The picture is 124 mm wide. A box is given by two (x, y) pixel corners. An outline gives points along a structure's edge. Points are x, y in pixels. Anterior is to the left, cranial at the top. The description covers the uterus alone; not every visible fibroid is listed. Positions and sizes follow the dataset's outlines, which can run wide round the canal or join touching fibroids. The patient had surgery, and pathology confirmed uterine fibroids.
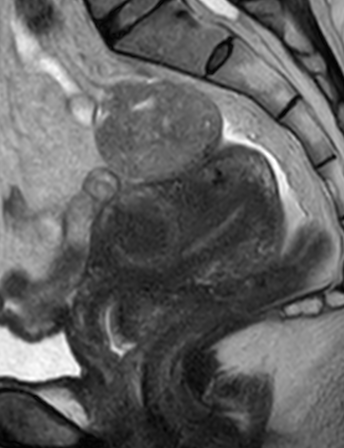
MRI of the pelvis, T2-weighted sagittal image.
This image runs through the endometrial and endocervical canals. The uterus lies retroverted. This slice shows at least two leiomyomas. Leiomyoma 1: 4.7 x 3.8 cm, subserosal, off the anterior fundus, intermediate T2 signal. Leiomyoma 2: 3.1 x 3.0 cm, in the anterior body just above the isthmus, T2 isointense to the myometrium. Endometrial thickness is about 3 mm here.
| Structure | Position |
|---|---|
| whole uterus | outline (119, 79) (192, 87) (220, 118) (218, 151) (232, 145) (259, 150) (280, 198) (283, 244) (265, 273) (177, 290) (167, 305) (167, 324) (99, 376) (71, 350) (67, 314) (97, 216) (110, 198) (145, 182) (107, 163) (98, 146) (96, 103) |
| endocervical canal | outline (113, 291) (117, 291) (119, 295) (119, 311) (115, 319) (115, 329) (119, 337) (125, 344) (135, 345) (119, 360) (117, 353) (109, 351) (104, 346) (104, 337) (99, 326) (99, 305) (108, 299) |
| endometrium | outline (243, 200) (249, 201) (243, 216) (233, 226) (195, 252) (187, 255) (182, 254) (190, 244) (227, 220) (233, 207) |
| leiomyoma 1 | outline (119, 79) (185, 83) (206, 97) (221, 122) (208, 159) (169, 180) (136, 177) (107, 163) (97, 141) (96, 103) |
| leiomyoma 2 | outline (140, 187) (160, 191) (177, 220) (179, 236) (172, 253) (164, 262) (155, 264) (127, 263) (113, 258) (108, 253) (99, 225) (102, 208) (110, 198) |